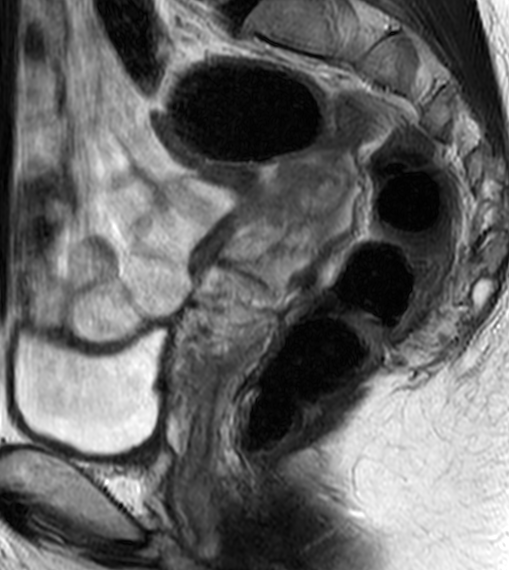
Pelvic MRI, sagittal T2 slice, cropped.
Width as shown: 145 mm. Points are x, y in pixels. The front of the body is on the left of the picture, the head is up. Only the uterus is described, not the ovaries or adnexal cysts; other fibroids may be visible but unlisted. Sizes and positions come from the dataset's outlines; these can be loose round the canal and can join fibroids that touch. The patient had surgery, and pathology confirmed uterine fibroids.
This image runs through the lateral part of the uterus, away from the endometrium.
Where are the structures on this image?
Myometrium: (295, 192).